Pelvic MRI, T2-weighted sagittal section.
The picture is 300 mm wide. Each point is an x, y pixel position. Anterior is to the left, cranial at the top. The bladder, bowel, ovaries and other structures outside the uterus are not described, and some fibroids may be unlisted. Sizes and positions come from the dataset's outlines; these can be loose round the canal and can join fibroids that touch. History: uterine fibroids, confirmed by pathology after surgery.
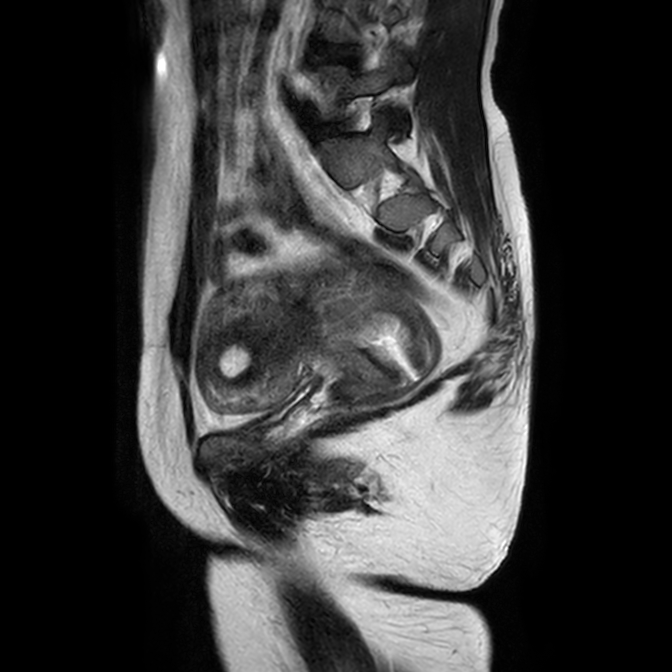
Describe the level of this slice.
The plane lies through the uterine canal.
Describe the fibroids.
There is a 3.3 x 3.0 cm myoma. This slice cuts it off-center.
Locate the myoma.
(344, 297).